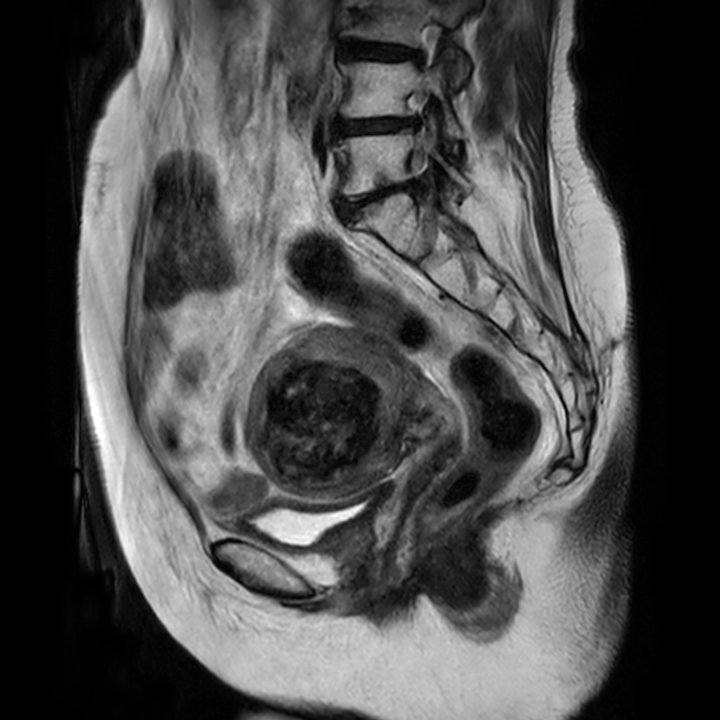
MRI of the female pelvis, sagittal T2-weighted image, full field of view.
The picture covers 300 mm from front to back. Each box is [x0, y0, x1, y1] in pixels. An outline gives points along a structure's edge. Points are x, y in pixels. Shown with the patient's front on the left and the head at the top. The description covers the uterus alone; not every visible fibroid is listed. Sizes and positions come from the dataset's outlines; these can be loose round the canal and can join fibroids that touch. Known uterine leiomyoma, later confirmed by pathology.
Findings: This image runs through the lateral part of the uterus, away from the endometrium. There is a 53 x 51 mm leiomyoma. On T2 it is hypointense relative to the myometrium.
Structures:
- Uterus with any fibroids: box [247, 322, 457, 500]
- Leiomyoma: box [262, 357, 379, 481]
Impression: Uterine leiomyoma, 53 x 51 mm in this plane.